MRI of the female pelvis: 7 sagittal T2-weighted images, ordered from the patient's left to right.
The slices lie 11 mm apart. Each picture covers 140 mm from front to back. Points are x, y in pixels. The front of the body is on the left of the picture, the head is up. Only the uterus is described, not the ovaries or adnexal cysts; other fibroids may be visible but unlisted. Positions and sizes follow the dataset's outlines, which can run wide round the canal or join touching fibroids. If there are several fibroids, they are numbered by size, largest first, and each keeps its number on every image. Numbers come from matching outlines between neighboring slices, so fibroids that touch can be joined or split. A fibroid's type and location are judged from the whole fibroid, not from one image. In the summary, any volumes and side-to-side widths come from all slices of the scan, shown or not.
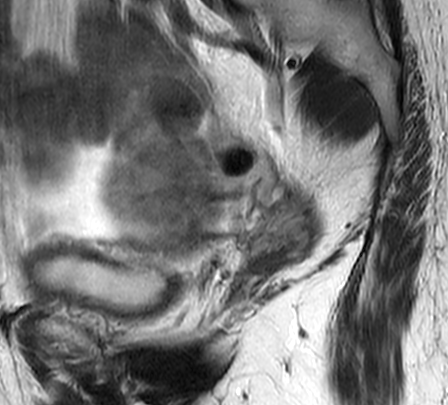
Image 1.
The slice passes through the left lateral part of the uterus, away from the endometrium.
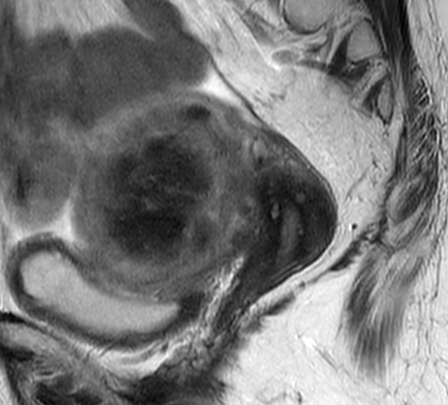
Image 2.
This image runs through the uterine canal. This slice shows at least two myomas. Myoma 1 at (156, 199): 4.1 x 3.9 cm, T2 hypointense to the myometrium. Myoma 2 at (196, 111): 1.0 x 0.6 cm. There are nabothian cysts, up to 5 mm.
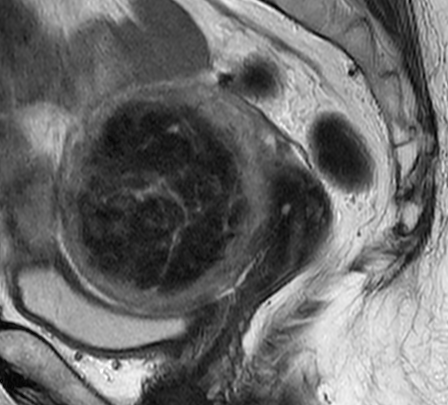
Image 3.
The slice passes through the uterine canal. One myoma is recorded on this image. Myoma 1 at (162, 191): 6.2 x 5.6 cm, T2 hypointense to the myometrium. There is a nabothian cyst of 4 mm.
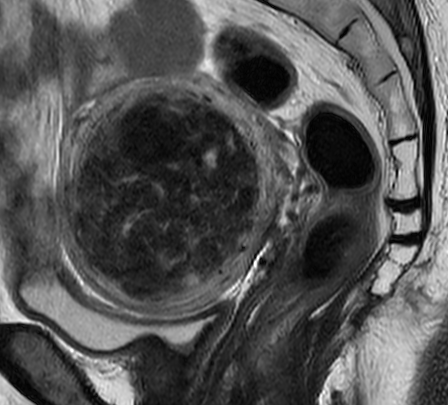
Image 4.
This image runs through the right lateral part of the uterus. At least one myoma is seen. Myoma 1 at (164, 189): 6.7 x 6.0 cm, T2 hypointense to the myometrium.
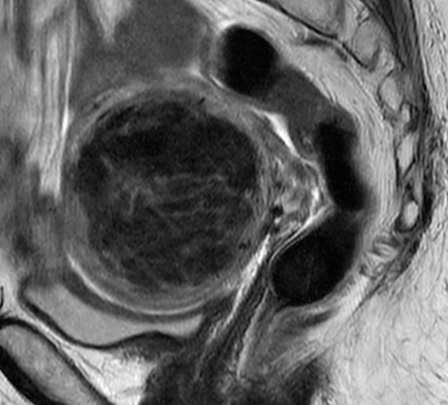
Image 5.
The slice passes through the right lateral part of the uterus. One myoma is recorded on this image. Myoma 1 at (171, 193): 6.4 x 6.1 cm, T2 hypointense to the myometrium.
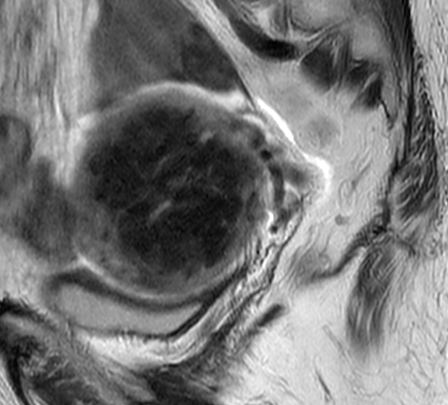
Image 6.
This image runs through the right lateral part of the uterus. One myoma is recorded on this image. Myoma 1 at (171, 181): 5.4 x 5.0 cm, T2 hypointense to the myometrium.
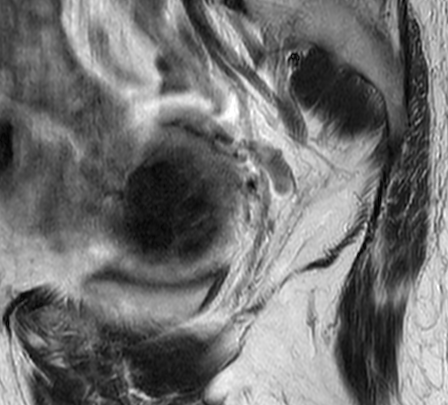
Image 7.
The plane lies through the right lateral part of the uterus. At least one myoma is seen. Myoma 1 at (165, 213): 3.8 x 3.1 cm, T2 hypointense to the myometrium.
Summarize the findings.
There are at least two myomas. Myoma 1, the largest (image 4): 6.7 x 6.0 x 7.2 cm, T2 hypointense to the myometrium. Myoma 2 (image 2): 1.0 x 0.6 cm. Total myoma volume is about 133 mL. Nabothian cysts are present, up to 5 mm.